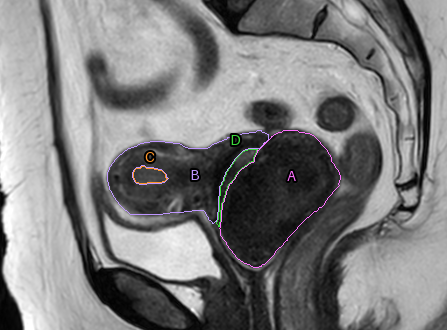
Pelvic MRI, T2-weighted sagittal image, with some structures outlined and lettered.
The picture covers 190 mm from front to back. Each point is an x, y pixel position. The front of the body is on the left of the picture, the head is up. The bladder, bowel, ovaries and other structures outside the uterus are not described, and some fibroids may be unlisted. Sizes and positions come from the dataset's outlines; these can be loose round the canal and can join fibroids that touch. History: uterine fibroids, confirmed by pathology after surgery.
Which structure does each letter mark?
A: myoma
B: myometrium
C: uterine canal
D: uterine canal
Level: through the uterine canal. There is a 6.2 x 4.2 cm myoma.